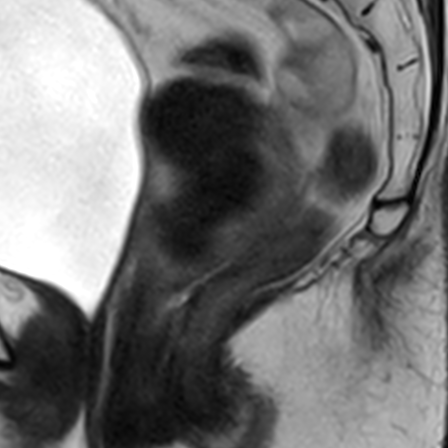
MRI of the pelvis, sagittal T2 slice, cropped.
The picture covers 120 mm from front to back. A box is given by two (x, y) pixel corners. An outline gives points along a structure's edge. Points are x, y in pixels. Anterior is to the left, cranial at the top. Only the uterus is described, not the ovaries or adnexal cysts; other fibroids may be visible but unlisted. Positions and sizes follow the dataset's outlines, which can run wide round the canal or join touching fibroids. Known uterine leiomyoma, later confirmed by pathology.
The slice passes through the myometrium, at the margin of the endometrial canal. A 50 x 38 mm myoma is seen. It is T2 hypointense to the myometrium.